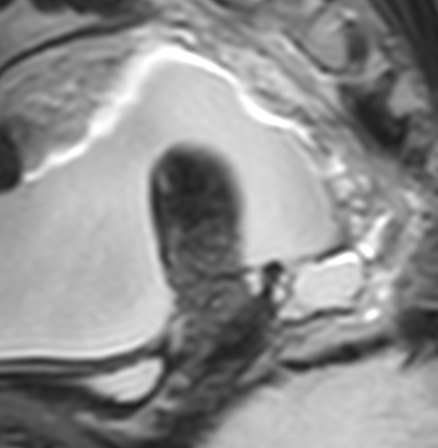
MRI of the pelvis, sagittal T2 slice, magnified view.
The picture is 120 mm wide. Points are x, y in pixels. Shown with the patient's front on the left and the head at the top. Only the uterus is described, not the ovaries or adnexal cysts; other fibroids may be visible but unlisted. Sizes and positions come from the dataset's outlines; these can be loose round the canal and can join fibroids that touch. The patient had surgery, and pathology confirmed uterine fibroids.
The plane lies through the lateral part of the uterus.
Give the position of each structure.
The myometrium is seen at (194, 191).